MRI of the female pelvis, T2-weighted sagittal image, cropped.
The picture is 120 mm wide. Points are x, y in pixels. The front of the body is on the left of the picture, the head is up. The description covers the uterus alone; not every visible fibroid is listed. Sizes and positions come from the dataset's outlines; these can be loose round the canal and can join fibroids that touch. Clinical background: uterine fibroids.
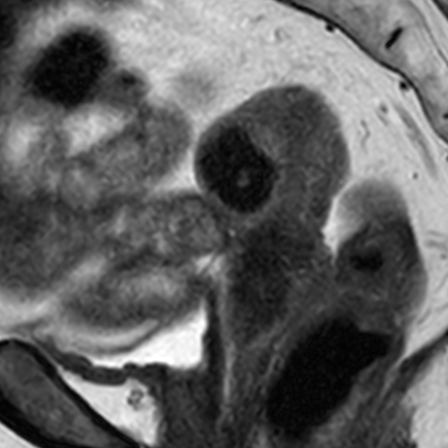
Level: through the myometrium beside the endometrial canal. There is a 24 x 20 mm intramural myoma. On T2 it is hypointense relative to the myometrium.
The myometrium is seen at (278, 262).
The myoma is seen at (237, 169).